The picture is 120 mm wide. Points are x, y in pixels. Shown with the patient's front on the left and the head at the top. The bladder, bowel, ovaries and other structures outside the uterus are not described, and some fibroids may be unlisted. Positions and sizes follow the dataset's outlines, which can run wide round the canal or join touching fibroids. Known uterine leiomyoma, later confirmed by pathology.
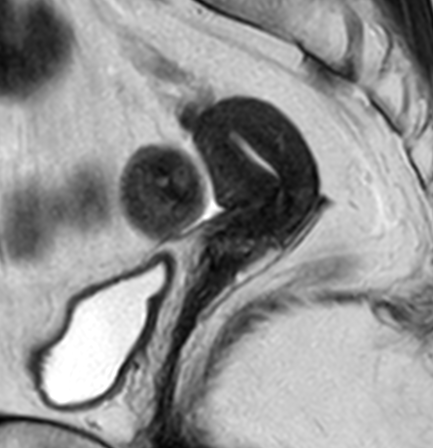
Pelvic MRI, sagittal T2 slice.
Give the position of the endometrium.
(235, 137).
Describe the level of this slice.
Level: through the body of the uterus and its endometrium.